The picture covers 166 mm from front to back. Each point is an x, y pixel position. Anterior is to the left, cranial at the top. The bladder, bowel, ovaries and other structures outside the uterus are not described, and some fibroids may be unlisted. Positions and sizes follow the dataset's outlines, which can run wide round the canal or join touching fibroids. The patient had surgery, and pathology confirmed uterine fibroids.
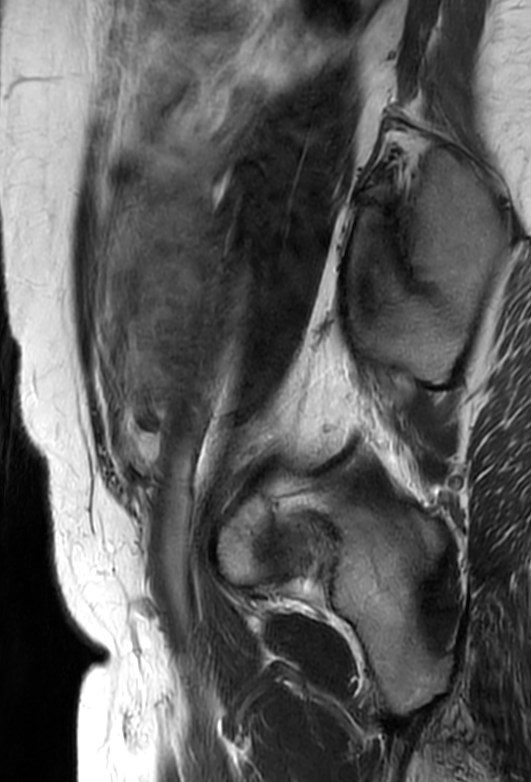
MRI of the pelvis, T2-weighted sagittal section, close-up.
The slice passes through the lateral part of the uterus.
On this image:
- Myometrium: (170, 281)